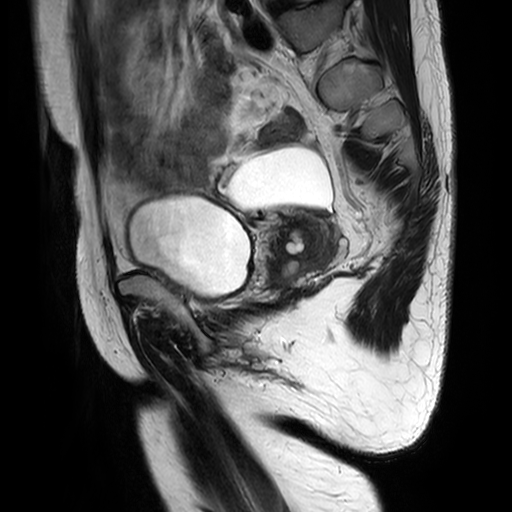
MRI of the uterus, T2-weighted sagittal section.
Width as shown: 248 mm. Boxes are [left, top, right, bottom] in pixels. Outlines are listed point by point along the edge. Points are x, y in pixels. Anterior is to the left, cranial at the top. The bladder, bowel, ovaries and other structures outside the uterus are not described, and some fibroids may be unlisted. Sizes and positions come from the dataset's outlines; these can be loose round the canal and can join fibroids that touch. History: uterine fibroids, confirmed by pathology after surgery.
This image runs through the cervix. At least two nabothian cysts are seen, the largest 10 mm.
Cervix: box [265, 216, 327, 281].
The endocervical canal lies at box [291, 230, 301, 244].
Nabothian cyst 1 is seen at box [282, 261, 298, 277].
Nabothian cyst 2: box [286, 243, 303, 253].